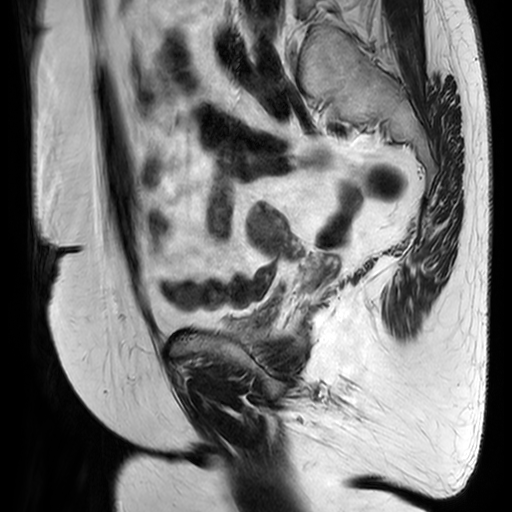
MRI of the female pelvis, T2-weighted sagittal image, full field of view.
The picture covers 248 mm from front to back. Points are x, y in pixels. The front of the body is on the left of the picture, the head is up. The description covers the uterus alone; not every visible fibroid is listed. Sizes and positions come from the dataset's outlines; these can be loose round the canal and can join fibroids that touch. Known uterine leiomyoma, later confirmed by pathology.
This image runs through the lateral part of the uterus.
On this image:
- Myometrium: (267, 230)